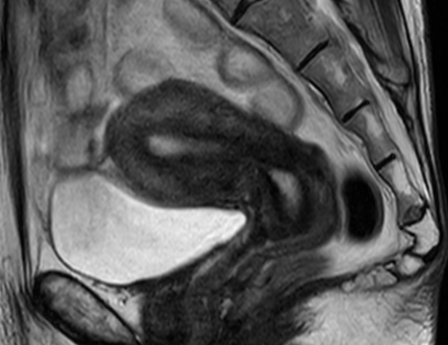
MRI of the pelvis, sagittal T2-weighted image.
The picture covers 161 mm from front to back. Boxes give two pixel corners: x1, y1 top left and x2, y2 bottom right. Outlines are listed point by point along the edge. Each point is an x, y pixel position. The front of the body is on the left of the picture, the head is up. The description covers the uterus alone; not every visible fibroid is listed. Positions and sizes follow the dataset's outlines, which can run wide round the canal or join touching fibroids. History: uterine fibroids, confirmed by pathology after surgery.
Level: along the endocervical canal and up the endometrial canal. Anteverted uterus. Endometrial thickness is about 6 mm here.
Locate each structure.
The uterus is seen at box x1=106 y1=78 x2=331 y2=241.
The endometrial canal occupies box x1=148 y1=136 x2=219 y2=155.
The endocervical canal occupies outline 246,157 288,173 297,180 301,192 301,203 296,216 288,212 280,184 262,165.